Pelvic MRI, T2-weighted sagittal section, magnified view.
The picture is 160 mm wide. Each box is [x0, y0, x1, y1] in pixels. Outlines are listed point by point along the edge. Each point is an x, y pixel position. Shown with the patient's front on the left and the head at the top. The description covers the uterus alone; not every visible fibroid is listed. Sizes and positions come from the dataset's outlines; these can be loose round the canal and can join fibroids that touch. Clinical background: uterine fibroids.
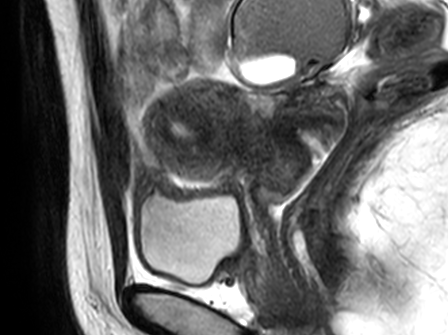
The slice passes through the endocervical canal and the edge of the endometrial canal. There is a nabothian cyst of 2 mm.
Positions:
- Whole uterus: box [144, 79, 342, 202]
- Endocervical canal: outline 312,130 322,137 328,144 328,152 313,171 313,163 317,164 320,160 313,159 309,145 299,136 301,131
- Endometrium: box [169, 123, 193, 136]
- Nabothian cyst: box [313, 158, 318, 163]